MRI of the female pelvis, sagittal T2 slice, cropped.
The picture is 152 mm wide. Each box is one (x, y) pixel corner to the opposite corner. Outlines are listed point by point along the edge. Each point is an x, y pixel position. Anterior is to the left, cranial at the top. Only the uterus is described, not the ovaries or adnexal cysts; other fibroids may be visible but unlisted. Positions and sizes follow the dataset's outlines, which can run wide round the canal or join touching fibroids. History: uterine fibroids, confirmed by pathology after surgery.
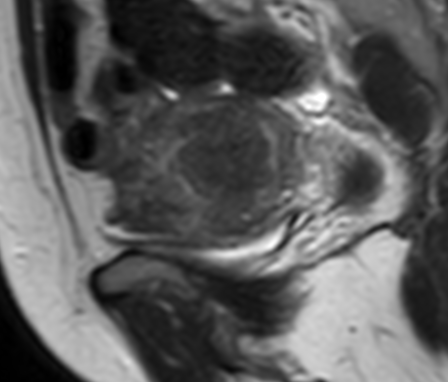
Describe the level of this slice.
The slice passes through the lateral part of the uterus.
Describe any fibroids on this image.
There is a 4.3 x 3.4 cm myoma. It is hypointense to the myometrium on T2.
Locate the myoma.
Box (173, 107) to (270, 230).